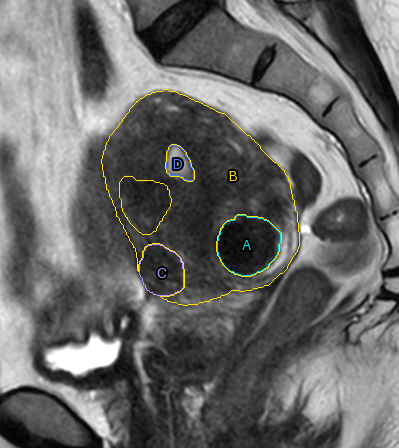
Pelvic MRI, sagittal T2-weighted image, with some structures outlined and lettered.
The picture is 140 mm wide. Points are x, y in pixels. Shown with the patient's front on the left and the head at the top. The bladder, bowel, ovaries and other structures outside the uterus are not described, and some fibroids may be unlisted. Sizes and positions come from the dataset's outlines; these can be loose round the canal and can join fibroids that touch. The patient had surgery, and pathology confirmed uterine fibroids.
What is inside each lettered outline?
A: myoma 1
B: myometrium
C: myoma 3
D: endometrial canal
The plane lies through the endometrial canal. At least three myomas are seen. Myoma 1 at (245, 245): 23 x 22 mm, in the posterior body just above the isthmus, T2 hypointense to the myometrium. Myoma 2 at (145, 203): 22 x 18 mm, intramural, in the anterior uterine body. Myoma 3 at (162, 272): 20 x 17 mm, intramural/subserosal, in the anterior body just above the isthmus.